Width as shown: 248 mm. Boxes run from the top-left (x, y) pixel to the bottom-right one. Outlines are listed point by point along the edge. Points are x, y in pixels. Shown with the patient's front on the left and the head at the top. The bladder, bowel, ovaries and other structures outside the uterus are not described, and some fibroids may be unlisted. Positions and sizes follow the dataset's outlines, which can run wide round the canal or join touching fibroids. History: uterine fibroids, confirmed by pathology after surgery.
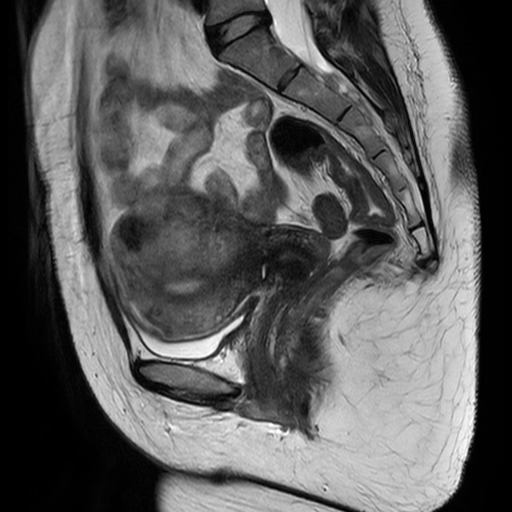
MRI of the female pelvis, T2-weighted sagittal section.
The slice passes through the endometrial and endocervical canals. The uterus is anteverted. The uterus is 10.5 x 7.5 cm on this image, fibroids included. At least two fibroids are seen. Fibroid 1: 1.7 x 1.2 cm, intramural, in the posterior fundus, T2 hypointense to the myometrium. Fibroid 2: 5 x 4 mm, intramural/subserosal, in the anterior fundus.
Uterus with any fibroids: box (110, 183) to (324, 336).
The endometrium is seen at box (165, 280) to (204, 293).
The endocervical canal is seen at outline 288,250 304,257 310,263 312,270 299,260 291,260 284,264 279,263 277,259.
Fibroid 1 lies at box (118, 216) to (141, 250).
Fibroid 2: box (166, 327) to (171, 336).